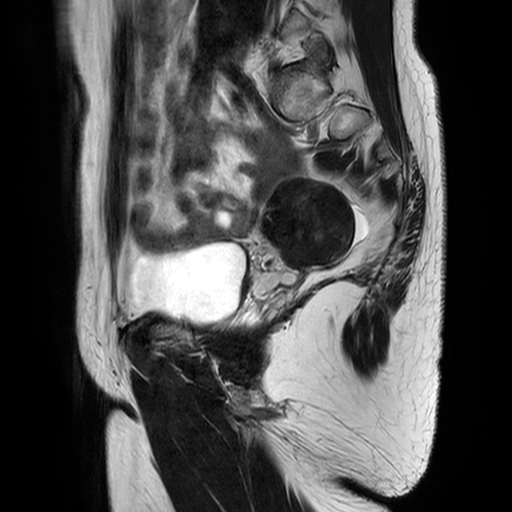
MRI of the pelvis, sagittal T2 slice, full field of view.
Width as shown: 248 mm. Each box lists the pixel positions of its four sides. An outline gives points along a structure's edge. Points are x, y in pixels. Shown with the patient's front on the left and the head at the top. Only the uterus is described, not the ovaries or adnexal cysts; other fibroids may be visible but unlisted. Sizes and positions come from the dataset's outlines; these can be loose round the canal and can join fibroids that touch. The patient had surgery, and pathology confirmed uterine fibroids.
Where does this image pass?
The slice passes through a fibroid, away from the endometrium.
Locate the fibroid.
Box left=263, top=178, right=354, bottom=268.
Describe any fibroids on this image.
A 4.6 x 4.4 cm fibroid is seen. It is T2 hypointense to the myometrium.